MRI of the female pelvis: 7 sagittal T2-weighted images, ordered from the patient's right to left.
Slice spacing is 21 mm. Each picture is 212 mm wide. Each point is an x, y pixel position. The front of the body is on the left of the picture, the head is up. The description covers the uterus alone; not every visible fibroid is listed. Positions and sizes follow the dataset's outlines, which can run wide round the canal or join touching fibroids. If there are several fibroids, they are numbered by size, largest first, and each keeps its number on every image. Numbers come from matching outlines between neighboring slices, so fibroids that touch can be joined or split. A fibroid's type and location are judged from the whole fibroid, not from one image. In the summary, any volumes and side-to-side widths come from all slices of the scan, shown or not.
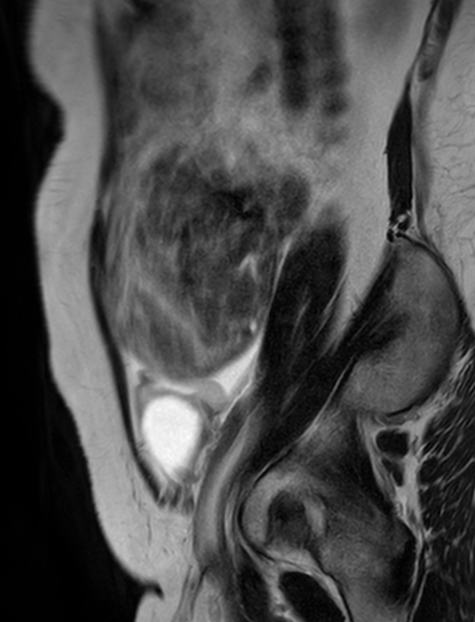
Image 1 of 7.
This image runs through fibroid tissue at the edge of the uterus. One myoma is recorded on this image. Myoma 1: 115 x 89 mm, subserosal, off the fundus. Points: myoma 1 (187, 258).
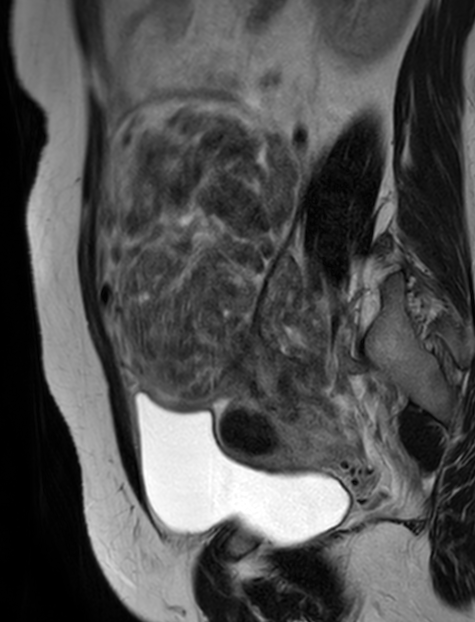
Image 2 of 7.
The slice passes through the right lateral part of the uterus, away from the endometrium. At least two myomas are seen. Myoma 1: 166 x 117 mm, subserosal, off the fundus. Myoma 2: 30 x 22 mm, intramural/subserosal, in the anterior fundus, T2 hypointense to the myometrium. Points: myometrium (313, 440), myoma 1 (203, 284), myoma 2 (244, 429).
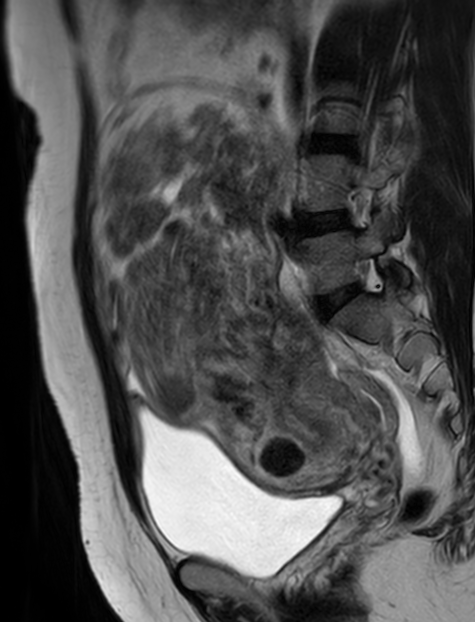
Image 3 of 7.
The slice passes through the body of the uterus and its endometrium. This slice shows at least two myomas. Myoma 1: 182 x 97 mm, subserosal, off the fundus. Myoma 3: 20 x 19 mm, intramural, in the anterior body, T2 hypointense to the myometrium. Points: myometrium (322, 405), endometrial canal (292, 421), myoma 1 (185, 261), myoma 3 (280, 456).
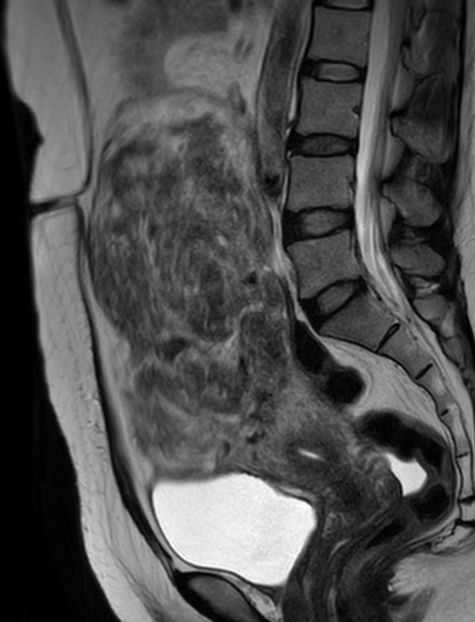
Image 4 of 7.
The plane lies through the endometrial canal. One myoma is recorded on this image. Myoma 1: 172 x 99 mm, subserosal, off the fundus. More than half of myoma 1 projects beyond the myometrium. Points: myometrium (357, 486), endometrial canal (305, 452), myoma 1 (179, 245).
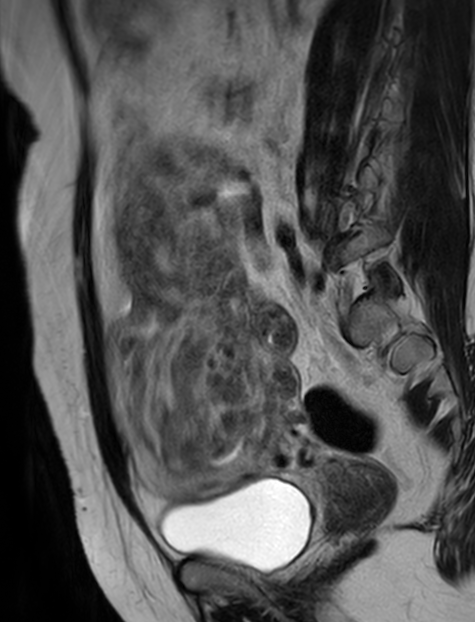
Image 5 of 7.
The slice passes through the left lateral part of the uterus, away from the endometrium. At least one myoma is seen. Myoma 1: 162 x 86 mm. Points: cervical stroma (359, 495), myoma 1 (202, 391).
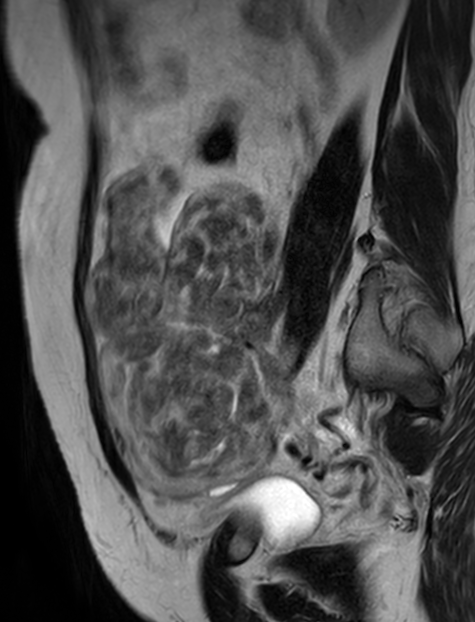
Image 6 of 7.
Level: through a fibroid, away from the endometrium. One myoma is recorded on this image. Myoma 1: 153 x 87 mm, subserosal, off the fundus. Points: myoma 1 (197, 400).
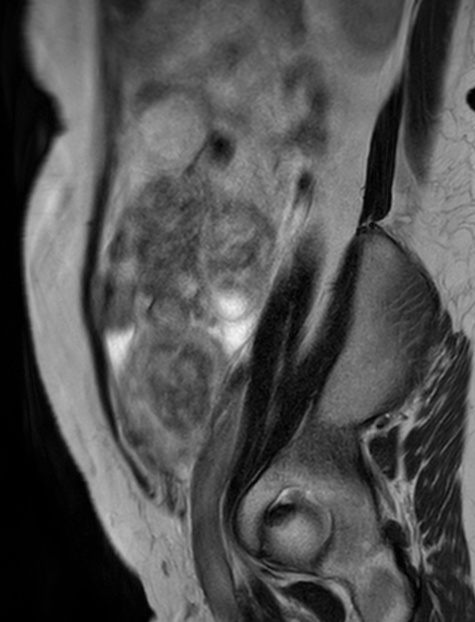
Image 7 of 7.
This image runs through fibroid tissue at the edge of the uterus. At least one myoma is seen. Myoma 1: 141 x 75 mm, subserosal, off the fundus. Points: myoma 1 (182, 251).
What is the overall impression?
- With any fibroids the uterus measures about 209 x 108 x 140 mm (two sagittal diameters x width) and 1580 mL.
- There are at least three myomas.
- Myoma 1, the largest (image 4): 172 x 99 x 140 mm, subserosal, off the fundus.
- Myoma 2 (image 2): 30 x 22 mm, intramural/subserosal, at the anterior fundus, T2 hypointense to the myometrium.
- Myoma 3 (image 3): 20 x 19 mm, intramural, in the anterior uterine body, T2 hypointense to the myometrium.
- Total myoma volume is about 1434 mL.
- Pathology after surgery confirmed uterine fibroids.